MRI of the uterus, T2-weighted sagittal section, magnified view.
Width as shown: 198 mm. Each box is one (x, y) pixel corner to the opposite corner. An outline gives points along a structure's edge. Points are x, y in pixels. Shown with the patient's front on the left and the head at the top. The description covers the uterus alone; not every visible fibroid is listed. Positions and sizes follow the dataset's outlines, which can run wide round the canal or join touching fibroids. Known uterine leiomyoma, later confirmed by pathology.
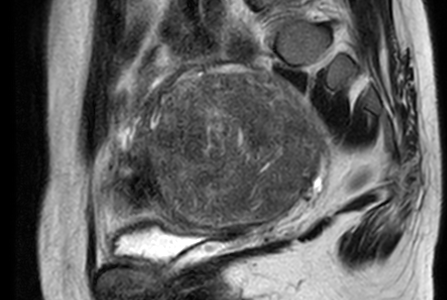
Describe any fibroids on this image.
There is a 7.7 x 7.1 cm fibroid. It is about isointense to the myometrium on T2.
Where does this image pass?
This image runs through the lateral part of the uterus, away from the endometrium.
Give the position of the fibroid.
Box (150, 65) to (319, 224).